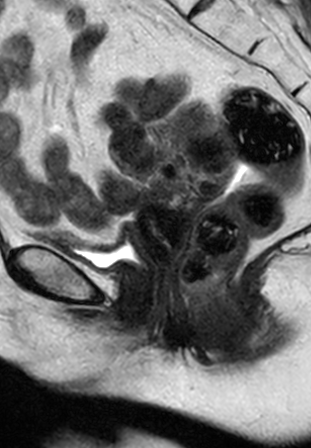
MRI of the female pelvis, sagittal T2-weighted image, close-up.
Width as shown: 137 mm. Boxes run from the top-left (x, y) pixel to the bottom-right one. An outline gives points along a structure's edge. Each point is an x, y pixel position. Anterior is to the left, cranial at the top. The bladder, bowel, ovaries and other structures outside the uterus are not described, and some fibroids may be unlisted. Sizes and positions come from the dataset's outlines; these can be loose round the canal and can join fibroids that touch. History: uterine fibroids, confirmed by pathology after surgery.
The plane lies through the cervix and its canal but beside the endometrium. Four fibroids are recorded on this image. Fibroid 1 at (129, 139): 26 x 17 mm, intramural/subserosal, T2 hypointense to the myometrium. Fibroid 2 at (206, 153): 23 x 16 mm, intramural, T2 hypointense to the myometrium. Fibroid 3 at (206, 187): 11 x 7 mm, intramural, T2 hypointense to the myometrium. Fibroid 4 at (168, 171): 10 x 8 mm, intramural. Fibroid 1 bulges the serosal contour.